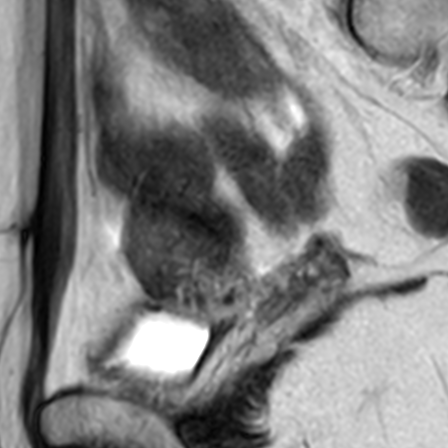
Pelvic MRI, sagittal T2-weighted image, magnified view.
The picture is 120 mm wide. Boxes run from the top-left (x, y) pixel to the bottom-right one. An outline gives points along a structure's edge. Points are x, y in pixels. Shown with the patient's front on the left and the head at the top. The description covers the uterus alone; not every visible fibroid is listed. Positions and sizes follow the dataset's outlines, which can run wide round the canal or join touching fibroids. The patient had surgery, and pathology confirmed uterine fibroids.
This image runs through the lateral part of the uterus. Two fibroids are recorded on this image. Fibroid 1: 10 x 9 mm, intramural/subserosal. Fibroid 2: 8 x 8 mm, intramural.
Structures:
- Uterus: box (120, 169) to (245, 295)
- Fibroid 1: box (143, 263) to (179, 295)
- Fibroid 2: box (206, 213) to (230, 240)